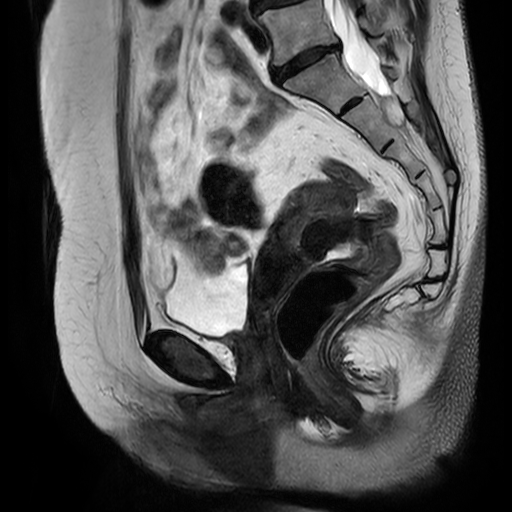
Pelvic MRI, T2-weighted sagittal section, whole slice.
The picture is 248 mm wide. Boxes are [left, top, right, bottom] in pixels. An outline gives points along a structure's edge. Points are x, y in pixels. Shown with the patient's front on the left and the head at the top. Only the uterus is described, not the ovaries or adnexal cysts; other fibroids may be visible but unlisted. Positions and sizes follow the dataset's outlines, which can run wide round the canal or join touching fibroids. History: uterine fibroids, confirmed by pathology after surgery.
Findings: Level: through the myometrium, with the endometrium out of plane. A 2.8 x 1.9 cm intramural/subserosal leiomyoma is seen. It is hypointense to the myometrium on T2.
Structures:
- Whole uterus: outline 311,180 344,183 356,195 354,229 346,241 337,241 321,260 304,269 268,312 254,310 250,286 257,256 285,197
- Leiomyoma: outline 320,219 330,223 335,223 339,220 351,220 354,224 354,229 346,241 335,241 325,251 323,258 316,260 304,252 301,240 304,229 309,224 317,222
Impression: Intramural/subserosal uterine leiomyoma, 2.8 x 1.9 cm in this plane.